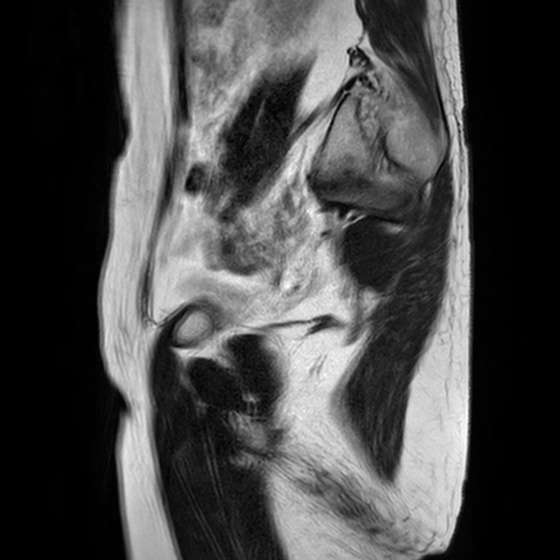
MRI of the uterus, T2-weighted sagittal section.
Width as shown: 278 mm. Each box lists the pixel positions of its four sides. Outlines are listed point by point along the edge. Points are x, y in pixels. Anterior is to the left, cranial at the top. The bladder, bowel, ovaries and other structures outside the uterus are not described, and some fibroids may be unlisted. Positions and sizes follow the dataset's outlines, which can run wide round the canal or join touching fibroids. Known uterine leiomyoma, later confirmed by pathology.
Level: through the lateral part of the uterus, away from the endometrium.
Structures:
- Whole uterus: outline (248, 235) (263, 237) (276, 248) (277, 252) (270, 267) (252, 274) (222, 270) (215, 262) (216, 243) (220, 240)